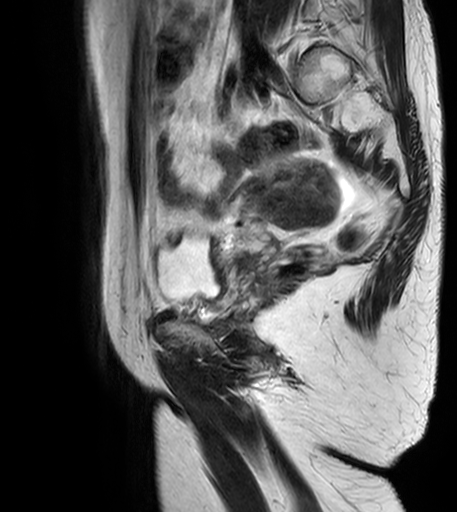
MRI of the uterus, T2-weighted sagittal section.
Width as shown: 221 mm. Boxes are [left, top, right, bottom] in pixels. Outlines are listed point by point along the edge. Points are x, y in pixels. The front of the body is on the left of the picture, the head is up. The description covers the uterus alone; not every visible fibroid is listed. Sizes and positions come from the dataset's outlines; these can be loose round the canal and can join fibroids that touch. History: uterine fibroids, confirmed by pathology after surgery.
The slice passes through the lateral part of the uterus. A 1.1 x 0.9 cm fibroid is seen at (285, 218). This slice cuts it off-center. It is about isointense to the myometrium on T2.